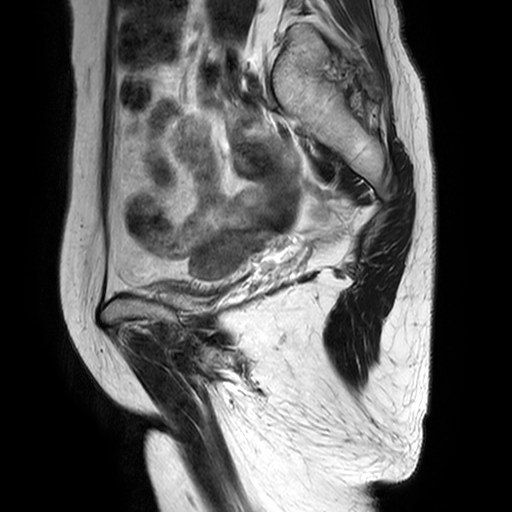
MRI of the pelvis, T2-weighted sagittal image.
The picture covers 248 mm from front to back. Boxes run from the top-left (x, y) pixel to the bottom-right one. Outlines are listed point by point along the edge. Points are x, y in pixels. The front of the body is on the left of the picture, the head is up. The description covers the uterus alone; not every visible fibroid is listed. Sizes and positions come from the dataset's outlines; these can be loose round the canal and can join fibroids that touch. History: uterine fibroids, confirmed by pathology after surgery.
The plane lies through the lateral part of the uterus.
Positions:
- Uterus with any fibroids: outline 224,230 268,231 276,235 265,243 263,249 248,256 229,275 218,279 202,279 191,275 189,273 190,251 215,238